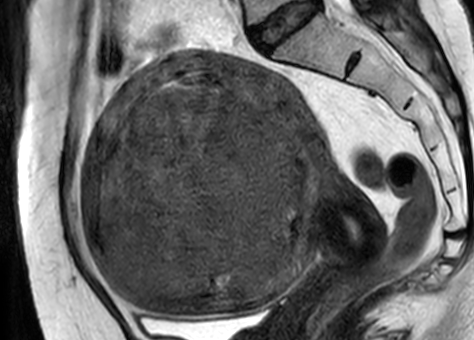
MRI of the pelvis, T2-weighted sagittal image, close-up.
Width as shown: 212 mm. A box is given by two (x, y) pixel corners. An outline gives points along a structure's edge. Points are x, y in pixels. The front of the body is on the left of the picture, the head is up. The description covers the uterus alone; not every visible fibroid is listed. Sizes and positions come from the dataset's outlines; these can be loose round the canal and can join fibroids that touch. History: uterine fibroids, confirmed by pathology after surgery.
Level: through the cervix and its canal but beside the endometrium. A 101 x 97 mm fibroid is seen. It is about isointense to the myometrium on T2.